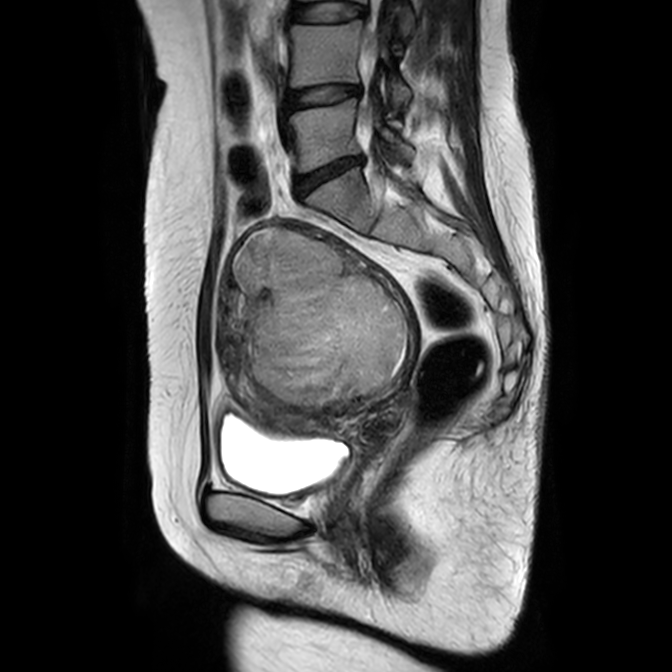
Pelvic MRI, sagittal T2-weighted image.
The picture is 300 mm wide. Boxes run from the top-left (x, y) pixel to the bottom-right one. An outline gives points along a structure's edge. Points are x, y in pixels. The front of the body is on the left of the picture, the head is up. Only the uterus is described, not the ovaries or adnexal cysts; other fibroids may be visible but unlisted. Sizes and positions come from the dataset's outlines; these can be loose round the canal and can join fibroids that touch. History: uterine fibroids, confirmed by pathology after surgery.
The plane lies through the lateral part of the uterus, away from the endometrium. A 9.3 x 7.0 cm myoma is seen. It is of intermediate signal on T2.
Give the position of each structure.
The uterus with any fibroids is seen at outline 274,216 326,230 374,259 400,282 416,310 420,341 408,392 347,434 278,433 260,426 235,401 218,362 218,283 229,247 249,225.
The myoma lies at outline 277,228 312,233 343,255 345,263 367,270 409,318 408,363 385,392 333,406 304,406 275,394 249,371 243,353 245,332 272,299 272,290 243,284 235,274 234,257 257,233.